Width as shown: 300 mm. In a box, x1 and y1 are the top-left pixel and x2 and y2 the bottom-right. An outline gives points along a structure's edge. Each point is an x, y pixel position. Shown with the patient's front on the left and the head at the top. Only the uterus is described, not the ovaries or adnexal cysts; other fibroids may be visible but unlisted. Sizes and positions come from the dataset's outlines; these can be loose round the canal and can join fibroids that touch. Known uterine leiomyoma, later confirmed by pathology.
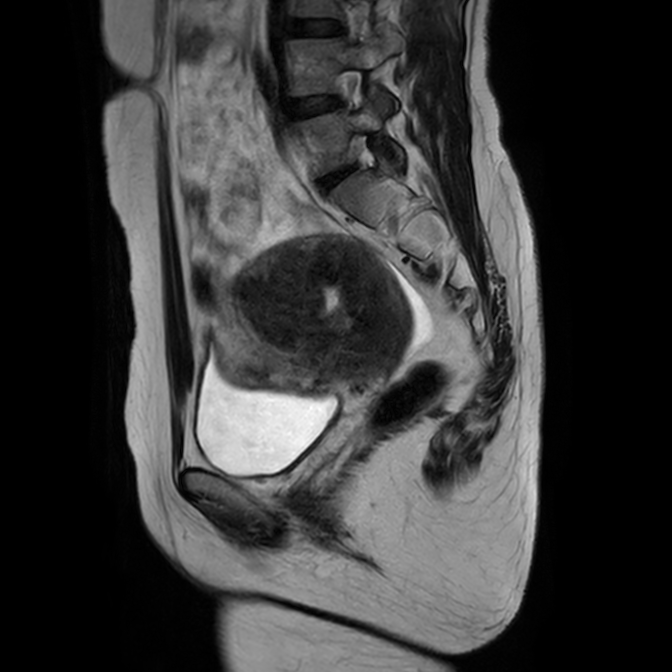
MRI of the pelvis, T2-weighted sagittal image, full field of view.
This image runs through the lateral part of the uterus, away from the endometrium. A 75 x 58 mm myoma is seen.